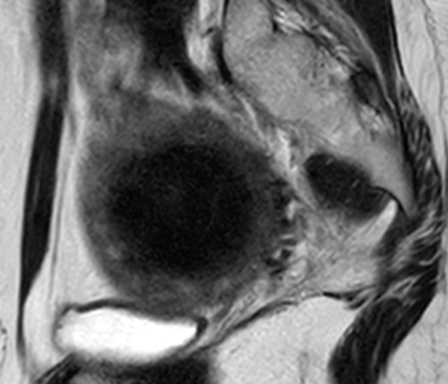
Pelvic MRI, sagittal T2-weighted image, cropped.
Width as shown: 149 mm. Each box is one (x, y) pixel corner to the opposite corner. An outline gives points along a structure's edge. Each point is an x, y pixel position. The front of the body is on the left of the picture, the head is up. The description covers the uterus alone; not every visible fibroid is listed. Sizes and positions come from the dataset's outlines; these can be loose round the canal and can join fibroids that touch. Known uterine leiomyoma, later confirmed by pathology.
Level: through the lateral part of the uterus. There is a 5.2 x 4.9 cm fibroid. This slice cuts it off-center. It is hypointense to the myometrium on T2.
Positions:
- Whole uterus: box (77, 91) to (277, 316)
- Fibroid: box (106, 144) to (259, 279)